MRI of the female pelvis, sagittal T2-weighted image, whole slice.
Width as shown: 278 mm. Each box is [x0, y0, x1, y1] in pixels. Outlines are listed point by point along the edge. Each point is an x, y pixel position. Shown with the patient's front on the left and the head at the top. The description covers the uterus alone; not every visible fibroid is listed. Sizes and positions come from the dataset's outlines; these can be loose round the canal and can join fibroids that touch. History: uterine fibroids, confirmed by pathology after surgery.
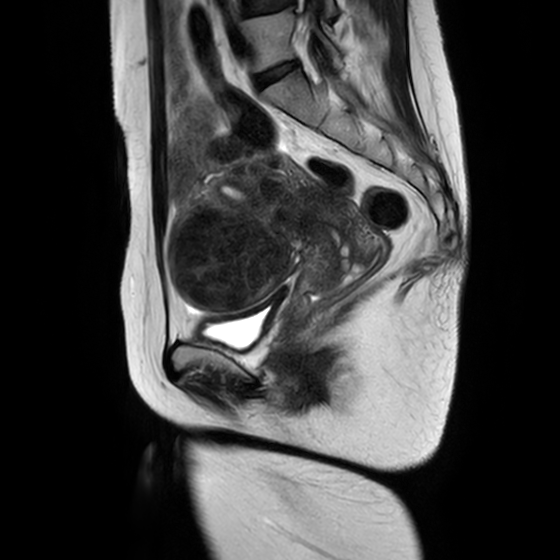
Level: through the edge of the endometrial canal. Three myomas are recorded on this image. Myoma 1: 5.5 x 5.0 cm, intramural/subserosal, in the anterior uterine body. Myoma 2: 2.0 x 1.5 cm, in the posterior fundus. Myoma 3: 1.4 x 1.2 cm, intramural. All are T2 hypointense to the myometrium. Myoma 1 lies mostly within the myometrium and has a subserosal part.
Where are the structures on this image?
The uterus with any fibroids lies at outline 219,135 234,136 258,150 284,152 327,191 353,207 376,240 372,259 324,291 299,292 297,277 288,275 273,292 236,310 203,309 183,299 170,278 168,231 180,199 204,169 207,145.
The endometrial canal is seen at box [222, 187, 241, 199].
Myoma 1 is seen at outline 210,208 231,209 250,217 275,239 281,253 279,274 262,293 225,308 185,296 175,278 173,253 180,228 190,215.
Myoma 2 occupies outline 219,135 234,136 242,143 243,151 236,159 229,162 220,162 206,156 207,145 214,137.
Myoma 3 lies at outline 272,176 279,177 284,182 283,191 274,204 265,200 261,189 262,183 268,177.